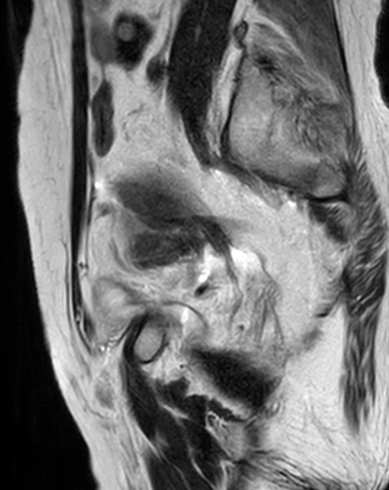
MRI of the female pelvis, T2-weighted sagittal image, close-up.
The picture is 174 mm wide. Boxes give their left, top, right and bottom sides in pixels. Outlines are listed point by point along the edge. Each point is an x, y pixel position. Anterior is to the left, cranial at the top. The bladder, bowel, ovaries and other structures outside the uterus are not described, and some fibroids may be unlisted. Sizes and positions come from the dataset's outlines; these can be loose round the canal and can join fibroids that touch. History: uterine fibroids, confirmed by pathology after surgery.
Findings: This image runs through fibroid tissue at the edge of the uterus. At least two leiomyomas are seen. Leiomyoma 1: 3.5 x 1.7 cm. Leiomyoma 2: 2.6 x 1.7 cm.
Positions:
- Leiomyoma 1: outline (124, 180) (143, 182) (166, 196) (179, 209) (182, 219) (177, 227) (163, 229) (144, 224) (113, 190) (114, 183)
- Leiomyoma 2: outline (145, 233) (177, 238) (187, 246) (187, 252) (175, 262) (153, 269) (137, 268) (132, 263) (130, 245) (132, 238)
Impression: Uterine leiomyomas; the largest on this image measures 3.5 x 1.7 cm.